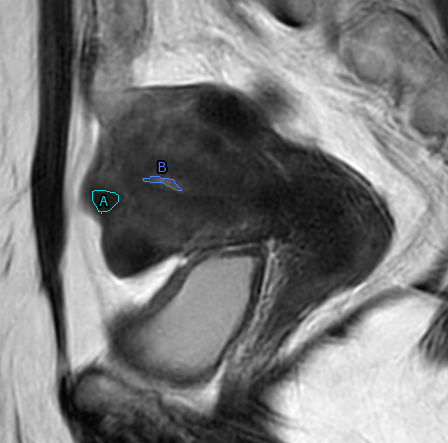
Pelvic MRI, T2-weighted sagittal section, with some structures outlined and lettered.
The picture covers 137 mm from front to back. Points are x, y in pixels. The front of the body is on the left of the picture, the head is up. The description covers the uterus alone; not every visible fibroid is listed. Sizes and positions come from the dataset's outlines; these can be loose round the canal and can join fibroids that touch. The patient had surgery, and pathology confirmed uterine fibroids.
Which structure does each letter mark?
A: fibroid 3
B: endometrial canal
The slice passes through the myometrium, at the margin of the endometrial canal. This slice shows at least three fibroids. Fibroid 1 at (224, 109): 2.0 x 1.2 cm, intramural, in the posterior body, T2 hypointense to the myometrium. Fibroid 2 at (132, 254): 1.7 x 1.3 cm, intramural/subserosal, in the anterior fundus, T2 hypointense to the myometrium. Fibroid 3 at (104, 200): 9 x 8 mm, intramural, at the anterior fundus.